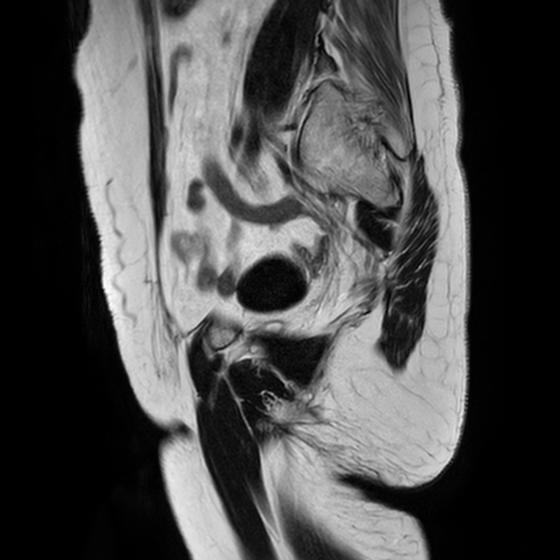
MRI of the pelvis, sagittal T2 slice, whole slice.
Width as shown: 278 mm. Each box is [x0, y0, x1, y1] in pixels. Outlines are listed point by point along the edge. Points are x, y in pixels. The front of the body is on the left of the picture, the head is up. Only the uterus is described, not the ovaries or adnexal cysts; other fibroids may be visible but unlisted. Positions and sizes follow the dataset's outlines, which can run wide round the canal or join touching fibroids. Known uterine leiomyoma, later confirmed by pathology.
The plane lies through fibroid tissue at the edge of the uterus. A fibroid measures 37 x 30 mm. On T2 it is hypointense relative to the myometrium.
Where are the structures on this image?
The fibroid occupies box [236, 252, 309, 312].